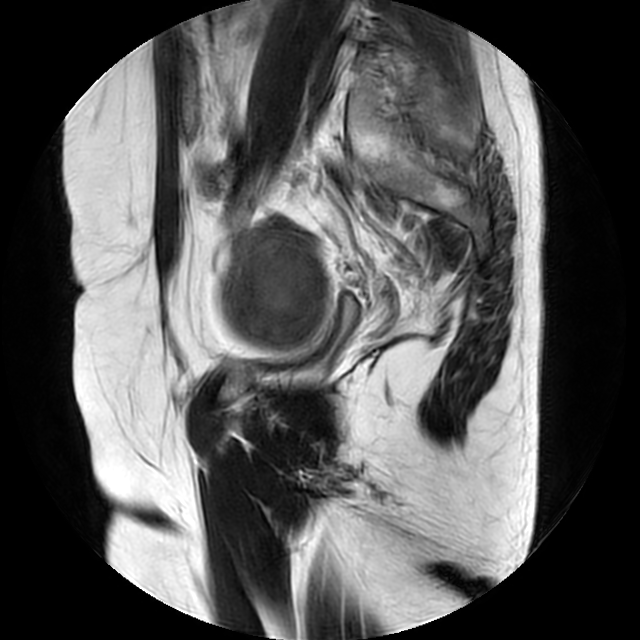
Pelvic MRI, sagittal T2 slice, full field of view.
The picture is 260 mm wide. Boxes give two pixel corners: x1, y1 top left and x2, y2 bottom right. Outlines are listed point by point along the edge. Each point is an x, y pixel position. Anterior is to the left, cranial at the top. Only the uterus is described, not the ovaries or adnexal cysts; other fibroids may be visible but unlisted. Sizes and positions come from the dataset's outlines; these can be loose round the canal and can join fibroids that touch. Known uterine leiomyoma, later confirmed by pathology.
This image runs through a fibroid, away from the endometrium. A fibroid measures 5.2 x 4.9 cm.